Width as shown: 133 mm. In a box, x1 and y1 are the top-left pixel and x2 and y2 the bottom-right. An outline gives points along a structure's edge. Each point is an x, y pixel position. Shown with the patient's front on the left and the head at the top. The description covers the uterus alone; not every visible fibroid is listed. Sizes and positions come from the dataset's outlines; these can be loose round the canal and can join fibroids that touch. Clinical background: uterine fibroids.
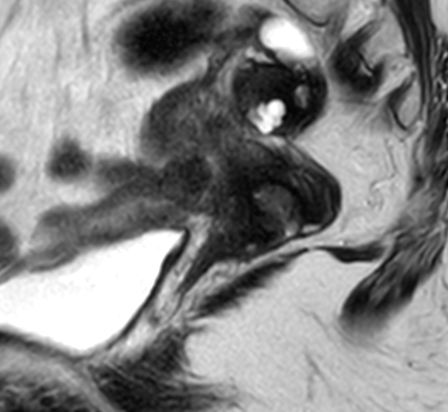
MRI of the pelvis, T2-weighted sagittal image.
This image runs through the endocervical canal, with the endometrium out of plane. This slice shows at least two fibroids. Fibroid 1: 11 x 11 mm, intramural, T2 hypointense to the myometrium. Fibroid 2: 8 x 4 mm, intramural.
Whole uterus: box x1=144 y1=85 x2=335 y2=243.
The endocervical canal lies at box x1=256 y1=186 x2=300 y2=232.
Fibroid 1: box x1=177 y1=157 x2=211 y2=193.
Fibroid 2 is seen at box x1=207 y1=115 x2=235 y2=129.